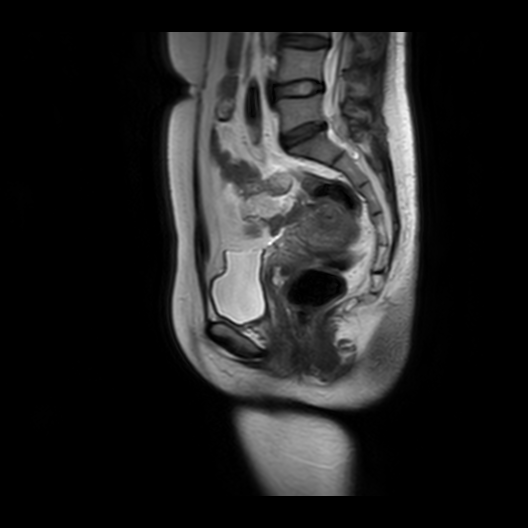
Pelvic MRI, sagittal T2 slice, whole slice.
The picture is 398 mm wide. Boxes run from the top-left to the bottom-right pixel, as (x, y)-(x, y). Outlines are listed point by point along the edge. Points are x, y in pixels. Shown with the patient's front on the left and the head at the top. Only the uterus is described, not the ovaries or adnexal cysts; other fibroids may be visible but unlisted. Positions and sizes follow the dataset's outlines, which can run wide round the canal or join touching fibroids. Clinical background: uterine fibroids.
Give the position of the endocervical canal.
Box (272, 268)-(283, 285).
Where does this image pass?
This image runs through the endocervical canal, with the endometrium out of plane.